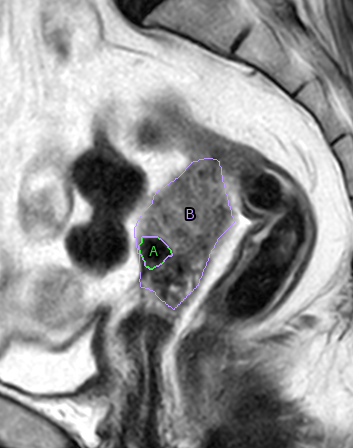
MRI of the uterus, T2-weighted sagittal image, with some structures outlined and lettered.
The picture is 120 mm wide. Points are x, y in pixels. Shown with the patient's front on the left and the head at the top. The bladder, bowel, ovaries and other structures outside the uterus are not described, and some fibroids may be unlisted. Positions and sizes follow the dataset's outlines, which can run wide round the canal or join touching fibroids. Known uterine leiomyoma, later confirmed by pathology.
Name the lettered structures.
A: leiomyoma
B: myometrium
The plane lies through the lateral part of the uterus. There is a 1.2 x 1.1 cm intramural leiomyoma at (154, 250). It is T2 hypointense to the myometrium.